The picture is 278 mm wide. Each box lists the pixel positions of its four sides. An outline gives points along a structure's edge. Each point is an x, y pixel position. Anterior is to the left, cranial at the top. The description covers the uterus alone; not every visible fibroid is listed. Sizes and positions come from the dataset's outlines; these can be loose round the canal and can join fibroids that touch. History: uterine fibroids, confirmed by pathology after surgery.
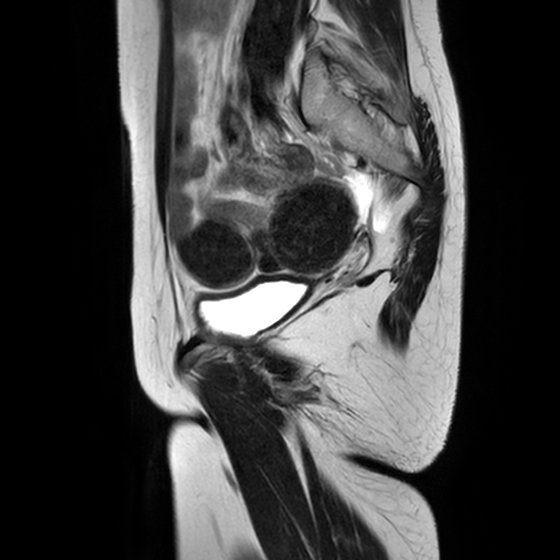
Pelvic MRI, T2-weighted sagittal image.
The slice passes through the lateral part of the uterus, away from the endometrium. At least two myomas are seen. Myoma 1: 5.6 x 4.2 cm. Myoma 2: 3.8 x 3.0 cm, intramural/subserosal. Both are T2 hypointense to the myometrium.
[{"name": "whole uterus", "at": "box left=174, top=186, right=354, bottom=287"}, {"name": "myoma 1", "at": "box left=251, top=186, right=354, bottom=274"}, {"name": "myoma 2", "at": "box left=177, top=221, right=250, bottom=284"}]